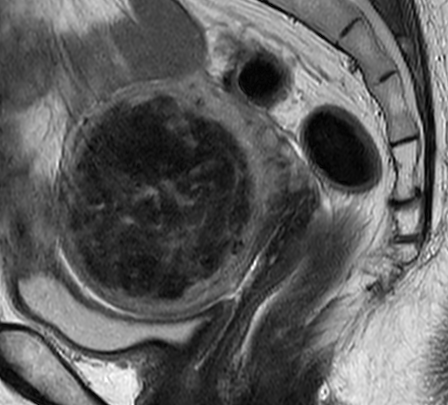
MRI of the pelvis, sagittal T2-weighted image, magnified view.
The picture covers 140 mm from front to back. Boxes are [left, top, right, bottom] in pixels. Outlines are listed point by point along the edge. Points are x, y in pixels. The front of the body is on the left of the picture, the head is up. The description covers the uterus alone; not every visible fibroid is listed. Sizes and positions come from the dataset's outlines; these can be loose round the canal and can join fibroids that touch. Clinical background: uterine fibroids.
Level: through the lateral part of the uterus, away from the endometrium. A leiomyoma measures 6.5 x 6.0 cm. It is hypointense to the myometrium on T2.
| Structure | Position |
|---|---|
| uterus with any fibroids | outline 199,75 249,99 271,121 310,173 320,212 301,252 270,278 251,283 243,276 231,291 179,311 122,309 79,278 53,229 60,143 67,127 101,100 |
| leiomyoma | outline 158,98 226,127 242,147 254,188 242,246 182,300 102,288 85,271 71,235 77,159 98,120 121,103 |